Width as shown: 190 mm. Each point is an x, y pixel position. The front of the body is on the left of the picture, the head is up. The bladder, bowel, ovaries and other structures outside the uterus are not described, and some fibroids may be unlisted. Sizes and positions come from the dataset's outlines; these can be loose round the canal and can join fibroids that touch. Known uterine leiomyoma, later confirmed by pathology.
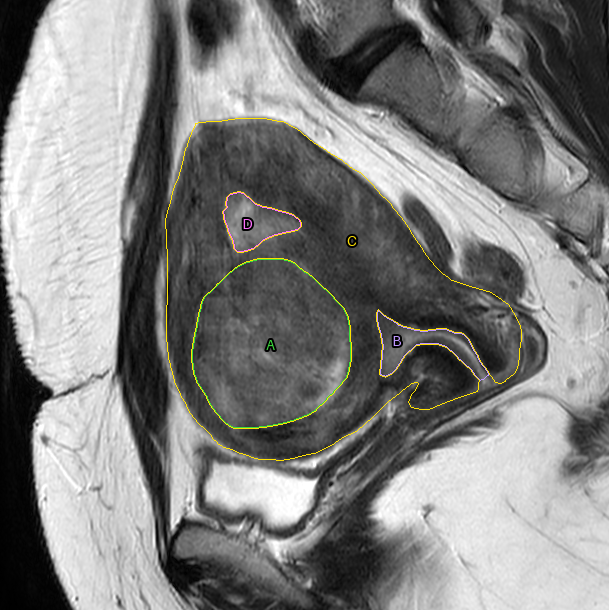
Pelvic MRI, sagittal T2 slice, with some structures outlined and lettered.
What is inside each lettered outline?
A: myoma
B: endocervical canal
C: myometrium and cervical stroma
D: endometrial canal
This image runs along the endocervical canal and up the endometrial canal. In this plane the uterus measures 127 x 94 mm, myomas included. A 55 x 50 mm myoma is seen in the anterior uterine body. It has intermediate T2 signal.